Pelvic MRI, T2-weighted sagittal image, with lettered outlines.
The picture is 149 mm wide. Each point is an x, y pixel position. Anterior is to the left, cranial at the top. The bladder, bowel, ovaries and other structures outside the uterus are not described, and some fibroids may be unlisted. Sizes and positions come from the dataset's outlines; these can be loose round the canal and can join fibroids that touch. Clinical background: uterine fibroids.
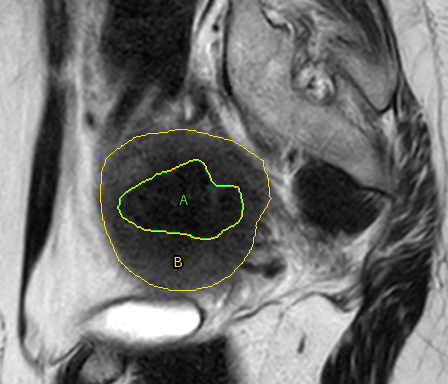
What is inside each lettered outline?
A: leiomyoma
B: myometrium
Level: through the lateral part of the uterus. A 4.2 x 2.7 cm leiomyoma is seen. It is larger on neighboring slices. On T2 it is hypointense relative to the myometrium.